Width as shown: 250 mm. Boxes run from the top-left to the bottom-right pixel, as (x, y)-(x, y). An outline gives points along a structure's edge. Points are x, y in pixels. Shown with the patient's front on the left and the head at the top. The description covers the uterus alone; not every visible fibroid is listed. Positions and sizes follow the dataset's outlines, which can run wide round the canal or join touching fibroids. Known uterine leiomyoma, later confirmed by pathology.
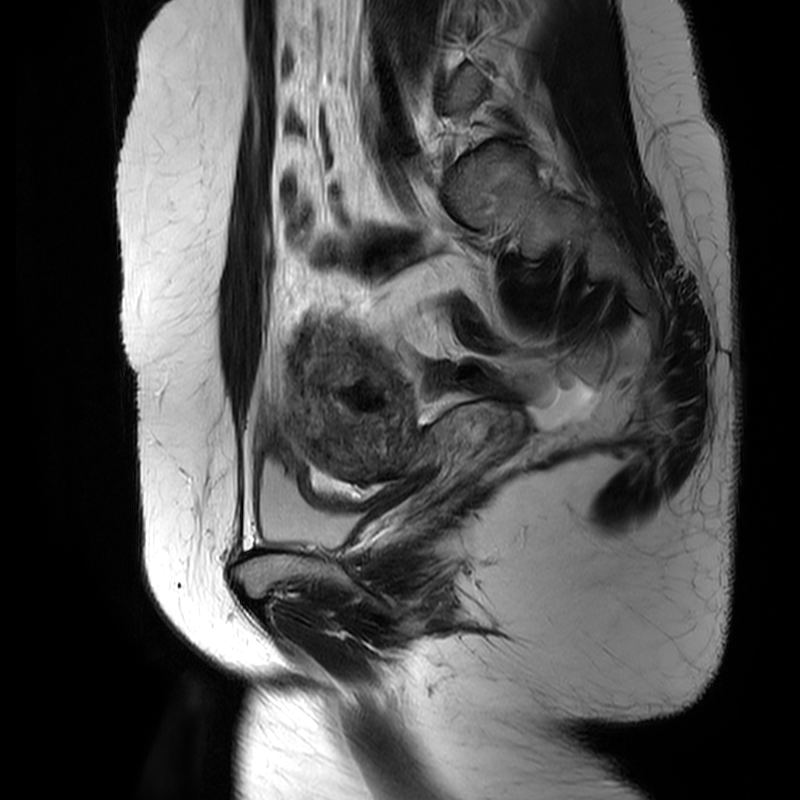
MRI of the uterus, T2-weighted sagittal image, full field of view.
Findings: The slice passes through the lateral part of the uterus, away from the endometrium. There is a 1.6 x 1.2 cm intramural fibroid. On T2 it is hypointense relative to the myometrium.
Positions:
- Whole uterus: outline (310, 308) (355, 318) (402, 363) (422, 440) (412, 471) (344, 482) (319, 470) (285, 433) (280, 403) (287, 355)
- Fibroid: outline (361, 378) (377, 381) (383, 388) (385, 399) (384, 403) (374, 411) (358, 415) (339, 401) (336, 393)
Impression: Intramural uterine fibroid, 1.6 x 1.2 cm in this plane.